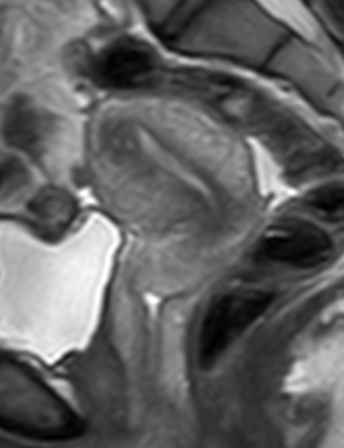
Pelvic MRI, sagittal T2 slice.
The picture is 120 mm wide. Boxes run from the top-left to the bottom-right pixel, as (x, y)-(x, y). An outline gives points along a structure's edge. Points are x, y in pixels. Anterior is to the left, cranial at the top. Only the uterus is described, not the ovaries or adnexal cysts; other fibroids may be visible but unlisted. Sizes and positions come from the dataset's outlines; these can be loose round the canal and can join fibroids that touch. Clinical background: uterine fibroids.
The plane lies through the body of the uterus and its endometrium. A submucosal leiomyoma in the anterior fundus measures 18 x 16 mm. It borders the endometrium but lies partly within the myometrium. It is hypointense to the myometrium on T2.
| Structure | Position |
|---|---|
| uterus with any fibroids | box (89, 98)-(266, 296) |
| endometrium | outline (137, 124) (163, 152) (207, 187) (222, 222) (196, 189) (155, 161) (142, 157) |
| leiomyoma | box (98, 117)-(140, 164) |